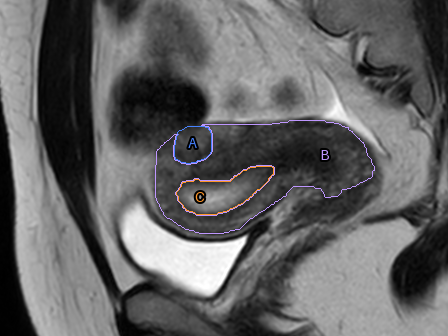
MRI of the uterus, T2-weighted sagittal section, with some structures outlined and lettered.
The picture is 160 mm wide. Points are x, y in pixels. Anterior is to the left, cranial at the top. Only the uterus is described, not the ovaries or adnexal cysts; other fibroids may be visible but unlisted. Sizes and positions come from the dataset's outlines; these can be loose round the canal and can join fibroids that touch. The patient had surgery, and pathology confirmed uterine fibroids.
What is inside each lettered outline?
A: fibroid
B: myometrium
C: endometrial canal
The plane lies through the body of the uterus and its endometrium. A 17 x 14 mm fibroid is seen in the posterior body just below the fundus at (193, 144). It is about isointense to the myometrium on T2.